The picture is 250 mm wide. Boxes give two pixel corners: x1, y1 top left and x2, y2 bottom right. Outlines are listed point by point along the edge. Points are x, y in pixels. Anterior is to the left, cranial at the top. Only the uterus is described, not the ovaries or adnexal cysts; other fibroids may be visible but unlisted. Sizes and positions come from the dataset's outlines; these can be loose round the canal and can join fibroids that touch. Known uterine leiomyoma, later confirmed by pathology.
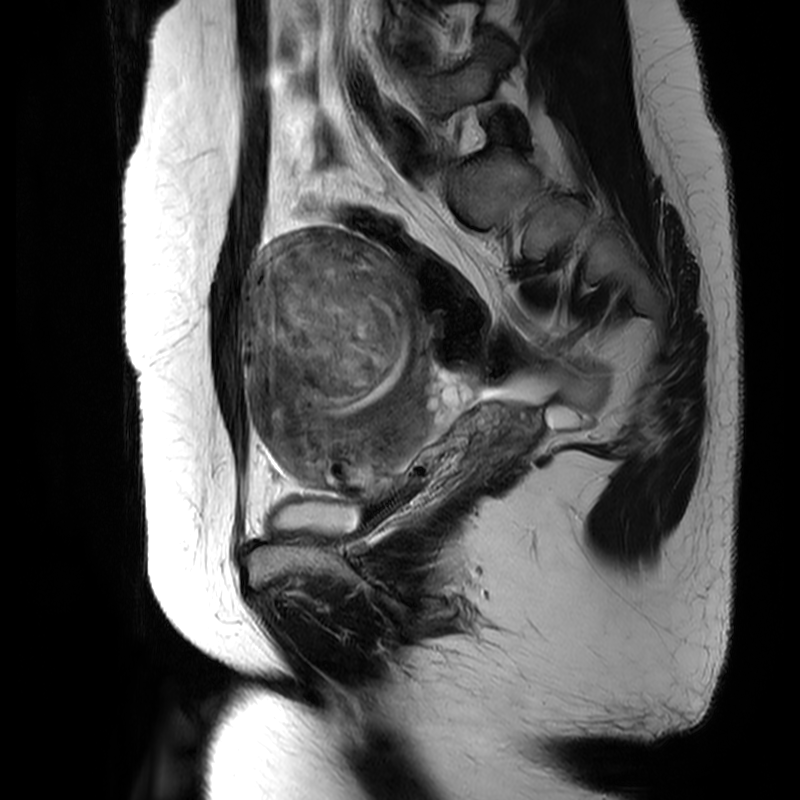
Pelvic MRI, sagittal T2-weighted image.
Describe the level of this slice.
Level: through the body of the uterus and its endometrium.
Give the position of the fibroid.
Box x1=252 y1=243 x2=402 y2=409.
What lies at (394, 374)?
Endometrium.
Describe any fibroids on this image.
A 5.3 x 4.6 cm transmural (submucosal/subserosal) fibroid is seen. It spans the myometrium from the endometrium to the serosa.